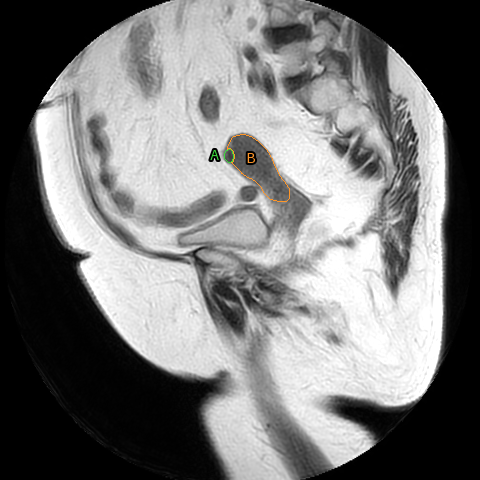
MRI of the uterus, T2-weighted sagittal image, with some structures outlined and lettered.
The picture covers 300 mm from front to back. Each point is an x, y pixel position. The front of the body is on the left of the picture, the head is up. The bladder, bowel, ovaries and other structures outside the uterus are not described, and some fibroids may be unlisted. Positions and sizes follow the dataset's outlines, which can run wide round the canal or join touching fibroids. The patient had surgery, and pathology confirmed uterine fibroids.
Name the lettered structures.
A: fibroid
B: myometrium
Level: through the myometrium beside the endometrial canal. A 9 x 7 mm fibroid is seen at (228, 155).